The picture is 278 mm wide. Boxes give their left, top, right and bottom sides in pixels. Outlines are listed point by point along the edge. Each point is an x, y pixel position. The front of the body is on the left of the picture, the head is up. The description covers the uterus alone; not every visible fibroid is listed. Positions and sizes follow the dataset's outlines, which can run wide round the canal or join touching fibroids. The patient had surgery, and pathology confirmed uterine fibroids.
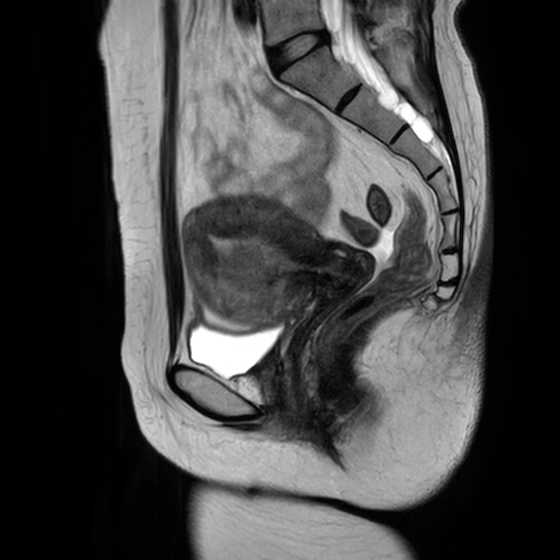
Pelvic MRI, T2-weighted sagittal image, full field of view.
Level: through the body of the uterus and its endometrium. A 36 x 27 mm fibroid is seen.